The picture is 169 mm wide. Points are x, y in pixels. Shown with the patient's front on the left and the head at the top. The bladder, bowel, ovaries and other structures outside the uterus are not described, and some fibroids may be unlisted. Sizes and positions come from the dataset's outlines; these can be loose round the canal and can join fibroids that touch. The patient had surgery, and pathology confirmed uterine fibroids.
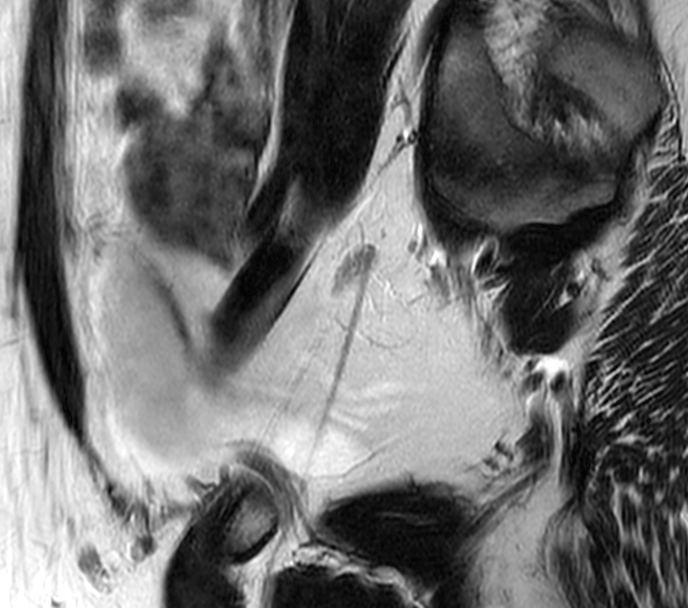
MRI of the pelvis, sagittal T2-weighted image.
Level: through the lateral part of the uterus, away from the endometrium.
[{"name": "myometrium", "at": "(192, 177)"}]